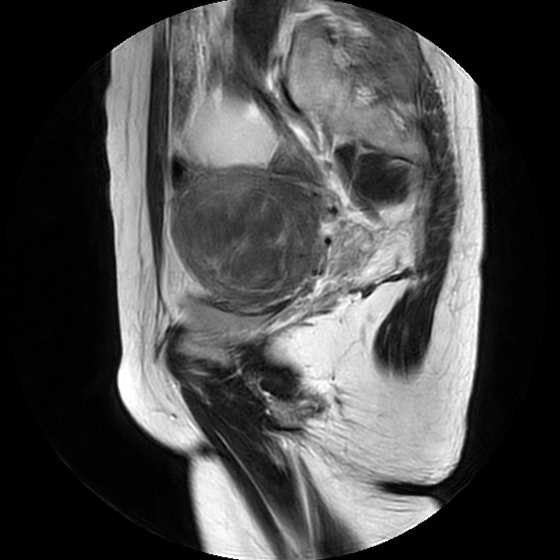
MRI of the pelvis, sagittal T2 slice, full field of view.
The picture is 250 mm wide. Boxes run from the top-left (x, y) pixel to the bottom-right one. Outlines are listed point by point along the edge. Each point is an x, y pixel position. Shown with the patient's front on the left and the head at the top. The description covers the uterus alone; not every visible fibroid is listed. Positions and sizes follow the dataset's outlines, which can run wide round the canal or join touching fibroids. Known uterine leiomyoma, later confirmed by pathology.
The plane lies through the lateral part of the uterus. A 5.1 x 4.4 cm leiomyoma is seen. It is T2 isointense to the myometrium.
The uterus lies at box (170, 172) to (325, 307).
The leiomyoma lies at box (192, 192) to (297, 290).